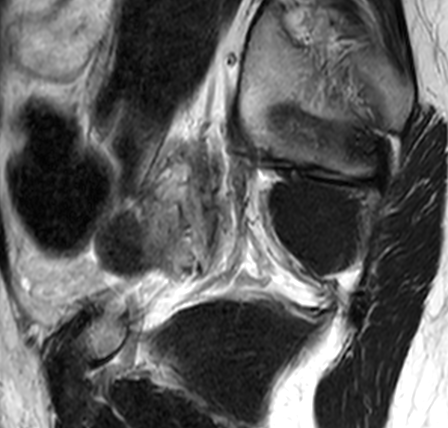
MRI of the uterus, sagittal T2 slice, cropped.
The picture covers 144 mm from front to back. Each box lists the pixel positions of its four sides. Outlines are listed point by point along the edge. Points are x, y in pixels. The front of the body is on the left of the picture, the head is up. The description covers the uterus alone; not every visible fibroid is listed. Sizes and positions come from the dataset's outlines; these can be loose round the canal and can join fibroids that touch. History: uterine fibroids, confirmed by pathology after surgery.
This image runs through the lateral part of the uterus, away from the endometrium. A 23 x 18 mm subserosal leiomyoma is seen at (119, 249). On T2 it is hypointense relative to the myometrium.